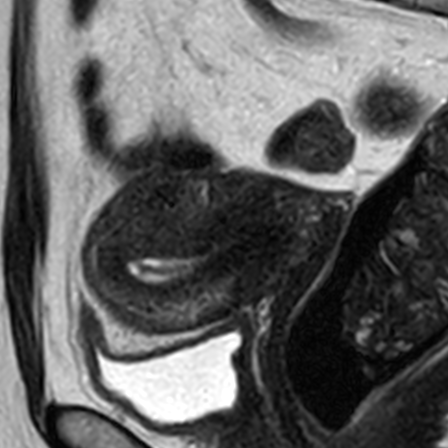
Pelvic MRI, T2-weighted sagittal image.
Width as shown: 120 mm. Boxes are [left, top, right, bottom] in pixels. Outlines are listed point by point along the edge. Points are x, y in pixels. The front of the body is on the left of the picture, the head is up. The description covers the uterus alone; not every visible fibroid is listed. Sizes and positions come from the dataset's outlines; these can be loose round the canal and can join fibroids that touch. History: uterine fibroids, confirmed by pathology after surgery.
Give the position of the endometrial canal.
Outline 221,250 215,256 200,262 191,269 165,278 147,280 136,276 128,271 128,265 132,262 143,262 145,260 191,260 208,254 215,254.
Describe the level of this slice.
This image runs through the endometrial canal.